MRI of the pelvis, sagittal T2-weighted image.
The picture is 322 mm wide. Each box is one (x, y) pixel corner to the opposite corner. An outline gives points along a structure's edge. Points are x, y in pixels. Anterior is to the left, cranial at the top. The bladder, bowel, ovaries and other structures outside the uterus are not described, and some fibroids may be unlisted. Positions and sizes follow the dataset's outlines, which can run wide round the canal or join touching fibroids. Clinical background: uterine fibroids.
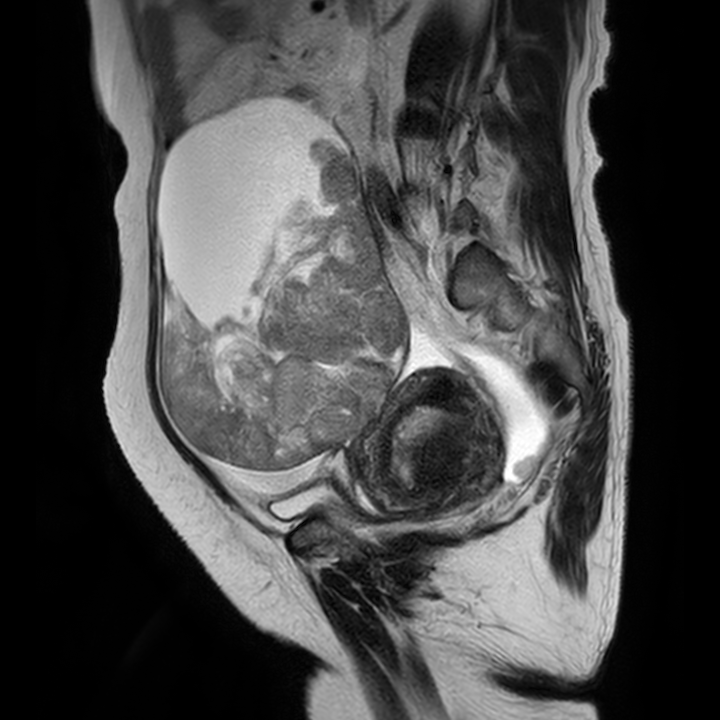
Level: through the endometrial canal. This slice shows at least two leiomyomas. Leiomyoma 1: 29 x 23 mm, high in the posterior body, near the fundus, heterogeneous T2 signal. Leiomyoma 2: 13 x 12 mm, at the anterior fundus, T2 hypointense to the myometrium. Leiomyoma 1 is larger on neighboring slices. The endometrium is about 11 mm thick on this image.
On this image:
- Uterus with any fibroids: outline 430,367 464,376 491,407 502,438 500,477 488,493 461,504 380,510 353,482 351,444 396,388
- Endometrial canal: outline 419,408 440,410 444,413 444,417 438,429 419,441 415,446 411,456 413,485 409,487 392,469 393,436 396,427 414,410
- Leiomyoma 1: outline 471,427 482,428 492,436 495,444 494,458 488,471 476,481 468,484 453,483 441,471 441,456 449,438 455,432
- Leiomyoma 2: outline 439,375 449,377 453,384 450,397 442,402 434,400 430,393 431,381 434,377